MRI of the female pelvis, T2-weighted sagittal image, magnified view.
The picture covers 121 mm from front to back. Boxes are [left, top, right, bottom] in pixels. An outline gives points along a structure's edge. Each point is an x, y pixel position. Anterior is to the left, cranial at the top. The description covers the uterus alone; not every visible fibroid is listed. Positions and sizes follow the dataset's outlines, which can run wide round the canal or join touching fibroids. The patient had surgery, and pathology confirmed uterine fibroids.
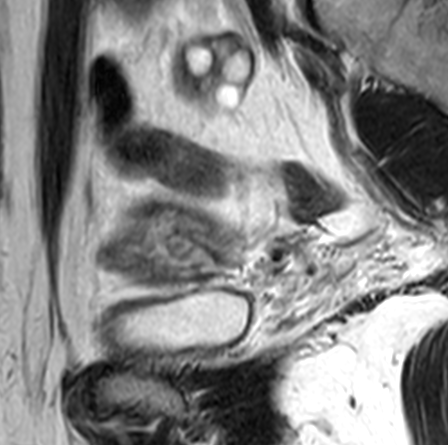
The plane lies through the lateral part of the uterus.
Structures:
- Uterus: box [99, 203, 240, 288]